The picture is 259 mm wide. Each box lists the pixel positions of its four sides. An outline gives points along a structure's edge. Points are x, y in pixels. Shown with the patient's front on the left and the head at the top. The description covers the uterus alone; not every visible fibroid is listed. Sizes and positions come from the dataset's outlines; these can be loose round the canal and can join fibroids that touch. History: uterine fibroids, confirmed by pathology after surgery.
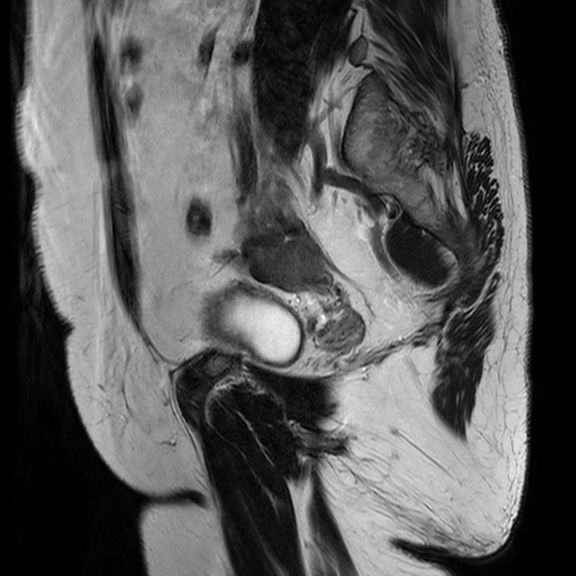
MRI of the female pelvis, sagittal T2-weighted image, full field of view.
The plane lies through the lateral part of the uterus. A 9 x 6 mm fibroid is seen.
Structures:
- Whole uterus: box left=250, top=255, right=334, bottom=293
- Fibroid: box left=250, top=266, right=266, bottom=281